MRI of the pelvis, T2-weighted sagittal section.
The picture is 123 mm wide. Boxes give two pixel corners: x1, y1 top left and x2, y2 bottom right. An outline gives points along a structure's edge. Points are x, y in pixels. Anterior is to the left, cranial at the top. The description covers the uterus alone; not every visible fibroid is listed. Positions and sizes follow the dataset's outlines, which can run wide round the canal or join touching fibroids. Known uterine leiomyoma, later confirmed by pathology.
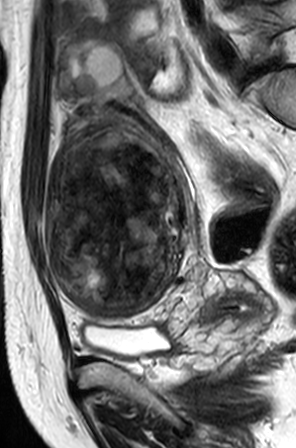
Findings: Level: through the lateral part of the uterus. A 7.5 x 5.7 cm intramural/subserosal myoma is seen. It lies mostly within the myometrium and has a subserosal part. It has heterogeneous T2 signal.
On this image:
- Uterus with any fibroids: outline 94,100 126,103 154,124 181,168 192,208 183,256 170,283 143,309 120,315 96,315 79,307 58,285 45,247 49,175 62,124 72,109
- Myoma: outline 113,129 139,139 159,159 174,179 178,198 179,243 165,278 145,303 130,307 98,306 68,294 58,285 45,247 53,161
Impression: Intramural/subserosal uterine myoma, 7.5 x 5.7 cm in this plane.